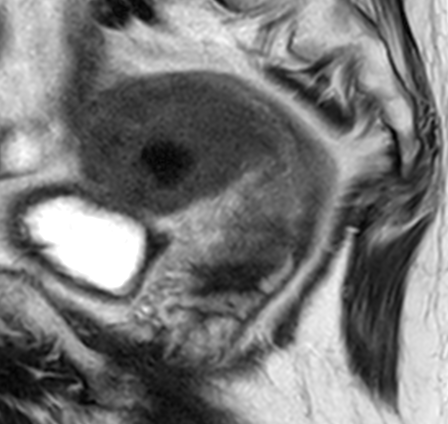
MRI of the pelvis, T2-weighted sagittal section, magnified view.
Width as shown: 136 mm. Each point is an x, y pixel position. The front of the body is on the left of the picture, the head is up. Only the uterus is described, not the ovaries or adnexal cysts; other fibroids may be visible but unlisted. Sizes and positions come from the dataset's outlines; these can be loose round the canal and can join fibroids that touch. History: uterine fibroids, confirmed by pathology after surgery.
The slice passes through the lateral part of the uterus. A 17 x 15 mm myoma is seen at (168, 162). On T2 it is hypointense relative to the myometrium.